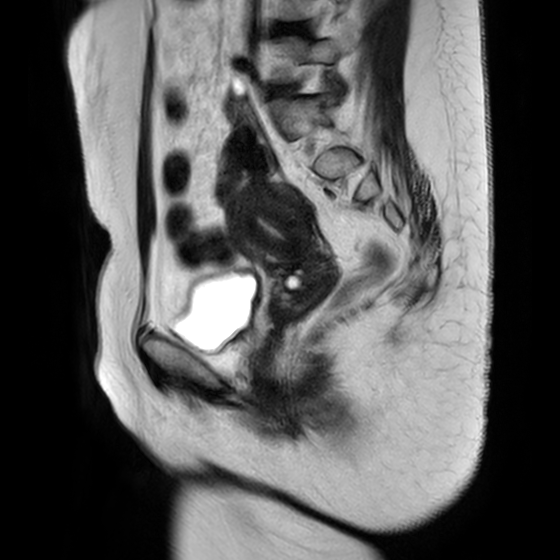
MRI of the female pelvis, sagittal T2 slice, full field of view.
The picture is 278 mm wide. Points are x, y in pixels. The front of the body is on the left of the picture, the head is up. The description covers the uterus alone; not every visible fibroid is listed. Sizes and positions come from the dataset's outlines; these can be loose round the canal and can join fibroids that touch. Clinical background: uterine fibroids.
The plane lies through the endometrial canal. At least four fibroids are seen. Fibroid 1: 12 x 8 mm, intramural/subserosal, in the posterior body just above the isthmus, T2 hypointense to the myometrium. Fibroid 2: 8 x 7 mm. Fibroid 3: 6 x 5 mm, intramural, low in the posterior body, near the isthmus. Fibroid 4: 6 x 5 mm, intramural, high in the posterior body, near the fundus. Fibroid 1 bulges the serosal contour. An 8 mm nabothian cyst is seen.
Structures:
- Myometrium: (305, 249)
- Endometrial canal: (270, 229)
- Endocervical canal: (298, 271)
- Fibroid 1: (304, 209)
- Fibroid 2: (232, 207)
- Fibroid 3: (290, 223)
- Fibroid 4: (273, 191)
- Nabothian cyst: (292, 282)